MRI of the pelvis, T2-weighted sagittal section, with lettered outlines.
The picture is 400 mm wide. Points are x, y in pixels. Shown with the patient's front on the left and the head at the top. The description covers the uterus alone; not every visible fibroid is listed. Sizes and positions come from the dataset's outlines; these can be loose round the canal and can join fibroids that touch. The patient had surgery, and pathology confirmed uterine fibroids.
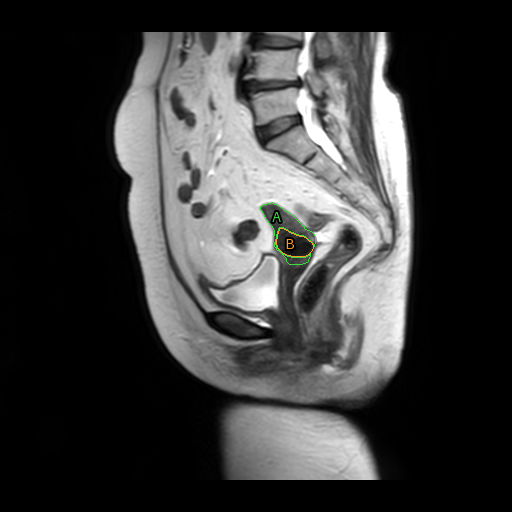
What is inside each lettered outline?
A: myometrium
B: fibroid
Level: through the lateral part of the uterus. An intramural fibroid measures 3.2 x 2.2 cm. On T2 it is hypointense relative to the myometrium.